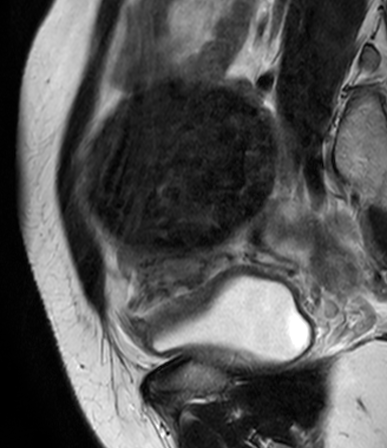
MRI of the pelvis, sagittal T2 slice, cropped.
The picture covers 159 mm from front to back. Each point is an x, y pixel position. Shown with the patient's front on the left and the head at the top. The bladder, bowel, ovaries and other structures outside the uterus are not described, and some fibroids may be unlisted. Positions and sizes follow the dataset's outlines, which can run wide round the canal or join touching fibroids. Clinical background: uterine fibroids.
This image runs through the lateral part of the uterus, away from the endometrium. A fibroid measures 8.1 x 7.2 cm. It is hypointense to the myometrium on T2.
Structures:
- Myometrium: (156, 271)
- Fibroid: (185, 164)